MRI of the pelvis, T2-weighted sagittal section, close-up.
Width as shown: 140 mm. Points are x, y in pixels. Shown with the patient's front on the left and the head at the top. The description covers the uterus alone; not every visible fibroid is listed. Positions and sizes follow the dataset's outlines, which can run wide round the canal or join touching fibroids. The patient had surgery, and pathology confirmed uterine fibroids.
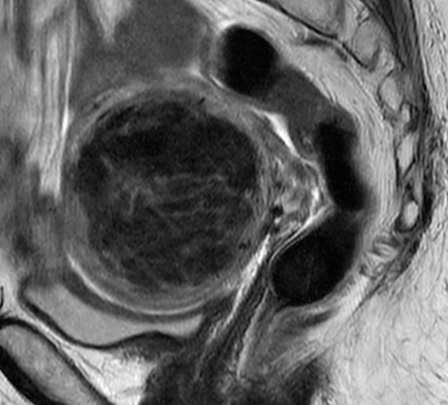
Findings: Level: through the lateral part of the uterus. A 6.4 x 6.1 cm fibroid is seen. It is T2 hypointense to the myometrium.
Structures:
- Myometrium: (74, 219)
- Fibroid: (171, 193)
Impression: Uterine fibroid, 6.4 x 6.1 cm in this plane.